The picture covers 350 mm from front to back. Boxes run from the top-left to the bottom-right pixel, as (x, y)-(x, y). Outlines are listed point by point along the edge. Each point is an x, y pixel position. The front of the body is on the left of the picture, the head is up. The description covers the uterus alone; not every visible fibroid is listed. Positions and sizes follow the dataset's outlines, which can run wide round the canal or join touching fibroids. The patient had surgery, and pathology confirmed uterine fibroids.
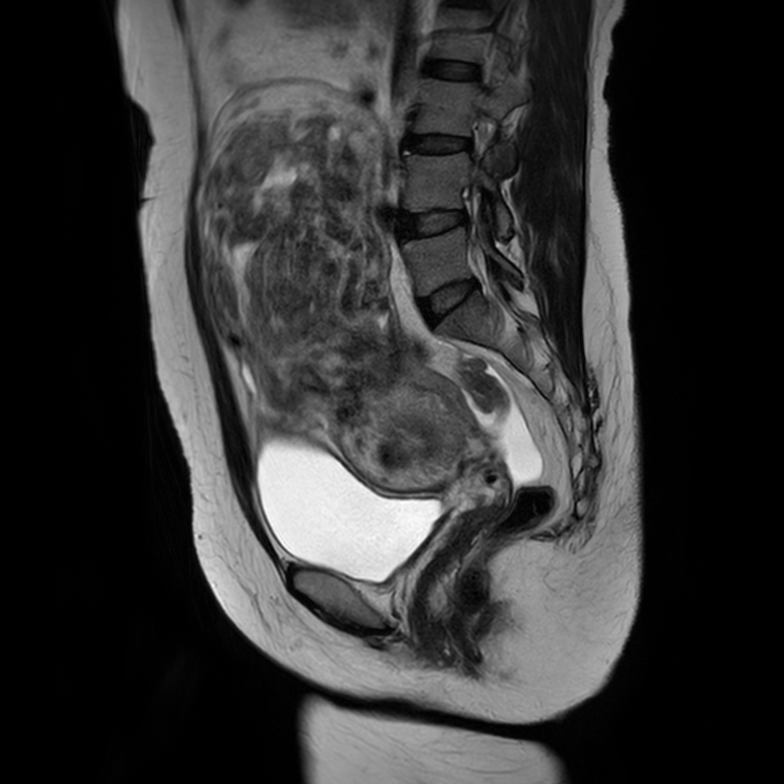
MRI of the pelvis, T2-weighted sagittal section.
This image runs through the edge of the endometrial canal. Two leiomyomas are recorded on this image. Leiomyoma 1 at (296, 270): 162 x 96 mm, subserosal, off the fundus, heterogeneous T2 signal. Leiomyoma 2 at (392, 454): 17 x 14 mm, intramural, in the anterior uterine body, T2 hypointense to the myometrium. More than half of leiomyoma 1 projects beyond the myometrium.